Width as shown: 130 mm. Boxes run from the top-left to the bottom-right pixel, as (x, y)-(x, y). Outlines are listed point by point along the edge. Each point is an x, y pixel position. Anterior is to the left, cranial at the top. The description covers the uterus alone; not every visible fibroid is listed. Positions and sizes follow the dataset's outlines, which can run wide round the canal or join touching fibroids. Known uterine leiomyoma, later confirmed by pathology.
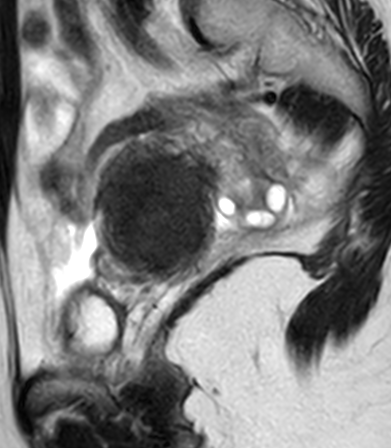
MRI of the female pelvis, sagittal T2-weighted image, magnified view.
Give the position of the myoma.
Box (95, 145)-(209, 273).
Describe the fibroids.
An intramural/subserosal myoma measures 4.4 x 4.2 cm. It lies mostly within the myometrium and has a subserosal part.
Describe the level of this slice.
The slice passes through the lateral part of the uterus, away from the endometrium.